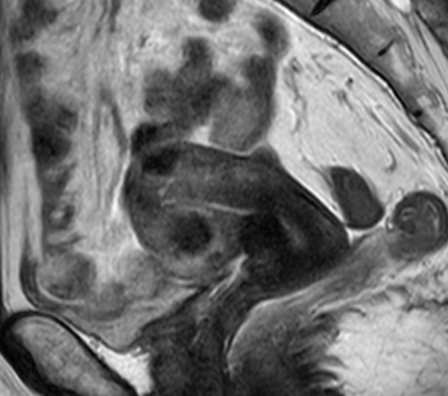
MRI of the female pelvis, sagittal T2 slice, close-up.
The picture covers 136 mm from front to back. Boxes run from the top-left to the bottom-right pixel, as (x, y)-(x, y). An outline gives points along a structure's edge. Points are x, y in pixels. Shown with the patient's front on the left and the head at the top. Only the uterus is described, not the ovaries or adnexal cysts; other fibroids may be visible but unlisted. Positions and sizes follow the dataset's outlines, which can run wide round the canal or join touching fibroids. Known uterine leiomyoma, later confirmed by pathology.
The slice passes through the endometrial and endocervical canals. The uterus is anteverted. The uterus is 6.9 x 4.6 cm on this image, myomas included. At least four myomas are seen. Myoma 1: 1.3 x 1.2 cm, in the anterior uterine body, T2 hypointense to the myometrium. Myoma 2: 1.2 x 0.8 cm, intramural, in the posterior fundus, T2 hypointense to the myometrium. Myoma 3: 7 x 6 mm, intramural/subserosal, in the posterior isthmus. Myoma 4: 5 x 3 mm, intramural, in the anterior body just above the isthmus. Myoma 1 is larger on neighboring slices.
The uterus with any fibroids is seen at box (125, 142)-(339, 284).
The endocervical canal is seen at outline (278, 214) (291, 221) (304, 234) (306, 245) (301, 248) (291, 248) (288, 229) (278, 219).
The endometrial canal is seen at outline (165, 200) (210, 202) (266, 211) (242, 214) (194, 202) (162, 205).
Myoma 1 occupies box (174, 214)-(210, 253).
Myoma 2 is seen at box (141, 149)-(176, 175).
Myoma 3 lies at box (251, 149)-(272, 168).
Myoma 4: box (205, 253)-(218, 261).